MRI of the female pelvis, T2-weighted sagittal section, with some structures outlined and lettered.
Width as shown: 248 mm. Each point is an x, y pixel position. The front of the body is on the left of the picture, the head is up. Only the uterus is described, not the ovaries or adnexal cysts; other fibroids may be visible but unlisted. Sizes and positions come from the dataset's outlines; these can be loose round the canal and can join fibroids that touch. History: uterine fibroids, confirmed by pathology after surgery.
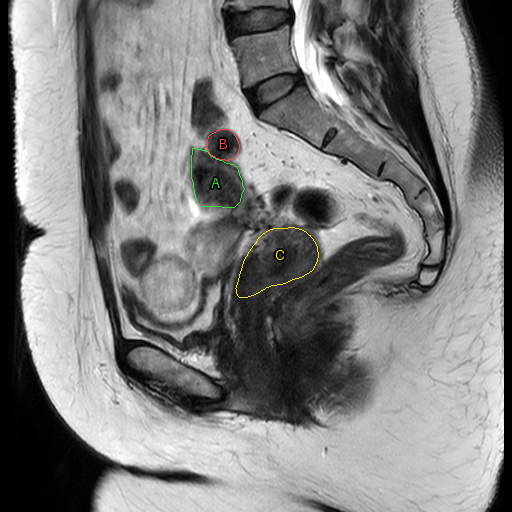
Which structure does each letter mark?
A: myometrium
B: myoma
C: myometrium
This image runs through the lateral part of the uterus, away from the endometrium. A myoma at (223, 144) measures 1.7 x 1.6 cm.